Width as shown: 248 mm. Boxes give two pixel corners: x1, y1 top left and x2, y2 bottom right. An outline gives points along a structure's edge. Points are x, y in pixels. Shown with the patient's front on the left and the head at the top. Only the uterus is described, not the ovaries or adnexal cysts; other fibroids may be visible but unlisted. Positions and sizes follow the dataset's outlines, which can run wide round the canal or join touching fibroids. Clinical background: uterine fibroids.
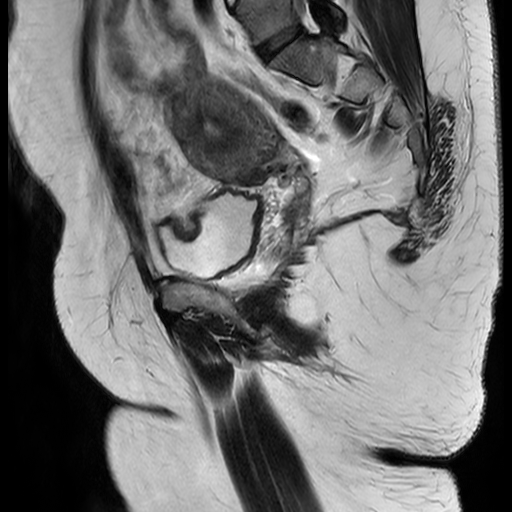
MRI of the female pelvis, sagittal T2 slice.
The slice passes through the edge of the endometrial canal. There is a 6 x 3 mm intramural leiomyoma.
[{"name": "whole uterus", "at": "outline 208,73 222,77 250,98 282,137 275,158 262,166 268,178 264,183 235,185 202,175 165,123 164,101"}, {"name": "endometrium", "at": "box x1=205 y1=123 x2=218 y2=136"}, {"name": "leiomyoma", "at": "box x1=213 y1=116 x2=220 y2=127"}]